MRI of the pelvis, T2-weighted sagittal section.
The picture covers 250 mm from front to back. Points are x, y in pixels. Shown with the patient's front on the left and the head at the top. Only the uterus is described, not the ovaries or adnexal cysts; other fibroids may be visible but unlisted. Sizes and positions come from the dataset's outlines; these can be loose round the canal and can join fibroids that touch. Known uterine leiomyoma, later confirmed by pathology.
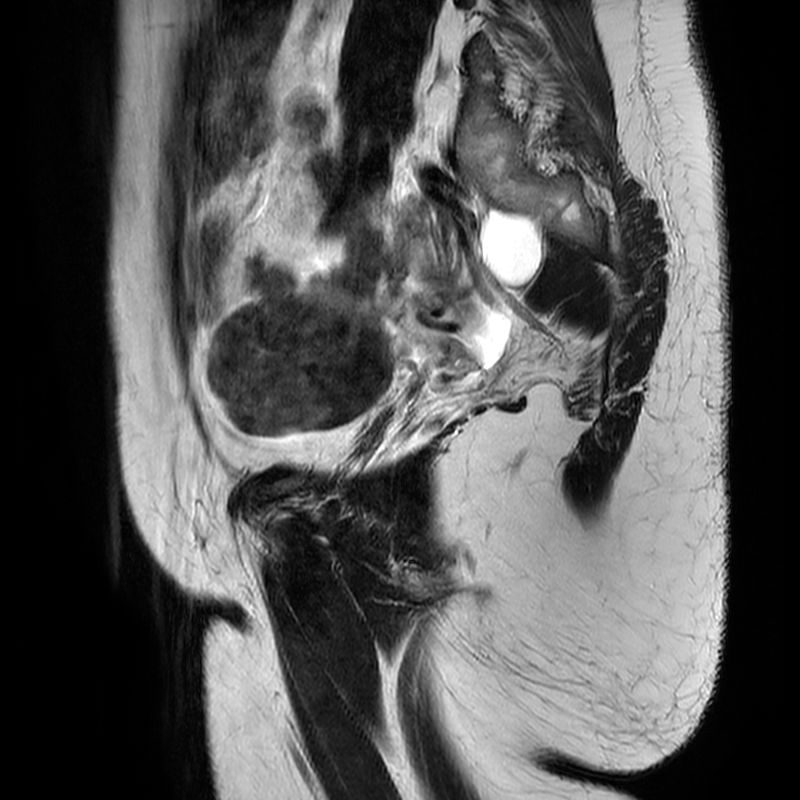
Level: through fibroid tissue at the edge of the uterus. There is a 5.9 x 4.5 cm leiomyoma.
[{"name": "leiomyoma", "at": "(309, 363)"}]